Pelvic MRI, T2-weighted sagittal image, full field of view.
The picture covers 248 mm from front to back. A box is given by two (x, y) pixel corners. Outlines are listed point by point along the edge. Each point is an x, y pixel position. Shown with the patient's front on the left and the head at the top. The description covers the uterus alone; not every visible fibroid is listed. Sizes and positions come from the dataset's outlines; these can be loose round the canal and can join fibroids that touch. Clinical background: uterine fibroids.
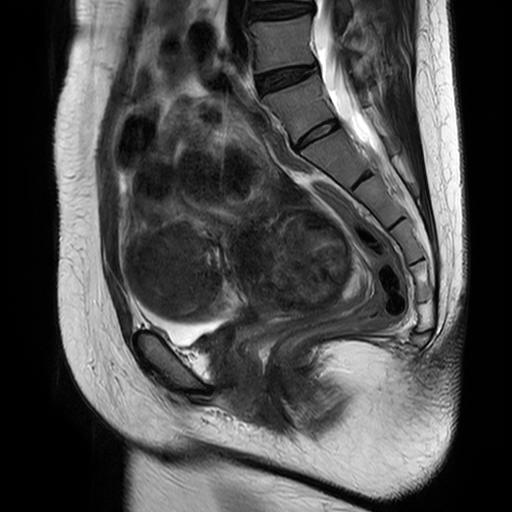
Level: through the endometrial canal. This slice shows at least five fibroids. Fibroid 1: 63 x 53 mm. Fibroid 2: 55 x 47 mm, intramural/subserosal, in the anterior body, T2 hypointense to the myometrium. Fibroid 3: 40 x 32 mm, in the posterior uterine body, T2 hypointense to the myometrium. Fibroid 4: 22 x 19 mm, high in the anterior body, near the fundus, T2 hypointense to the myometrium. Fibroid 5: 13 x 10 mm, at the posterior fundus, T2 hypointense to the myometrium.
[{"name": "uterus", "at": "box (122, 90)-(361, 322)"}, {"name": "endometrial canal", "at": "outline (179, 140) (182, 141) (184, 148) (177, 156) (176, 173) (186, 195) (199, 202) (219, 205) (236, 211) (240, 213) (242, 217) (241, 220) (227, 221) (216, 214) (200, 210) (190, 205) (181, 196) (172, 169) (176, 144)"}, {"name": "fibroid 1", "at": "box (225, 207)-(351, 312)"}, {"name": "fibroid 2", "at": "box (123, 215)-(222, 322)"}, {"name": "fibroid 3", "at": "box (177, 144)-(257, 204)"}, {"name": "fibroid 4", "at": "box (132, 162)-(175, 198)"}, {"name": "fibroid 5", "at": "box (198, 104)-(221, 124)"}]